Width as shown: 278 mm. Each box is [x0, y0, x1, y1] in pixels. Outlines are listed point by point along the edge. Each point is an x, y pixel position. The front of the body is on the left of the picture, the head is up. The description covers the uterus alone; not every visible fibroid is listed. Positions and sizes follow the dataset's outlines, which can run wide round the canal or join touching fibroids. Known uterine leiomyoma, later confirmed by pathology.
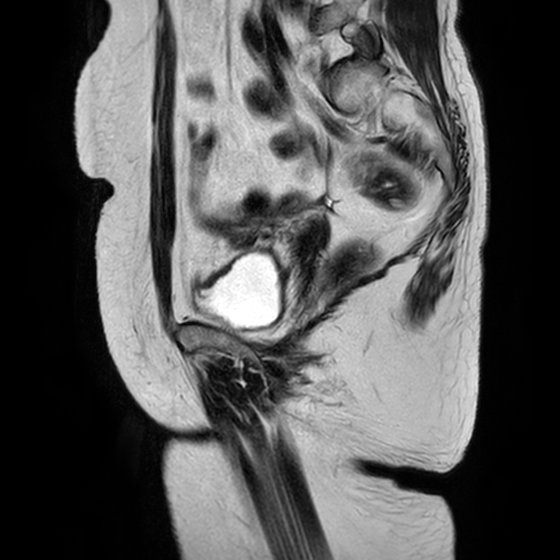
MRI of the pelvis, T2-weighted sagittal image, whole slice.
The plane lies through the cervix.
The cervix is seen at box [296, 214, 327, 260].